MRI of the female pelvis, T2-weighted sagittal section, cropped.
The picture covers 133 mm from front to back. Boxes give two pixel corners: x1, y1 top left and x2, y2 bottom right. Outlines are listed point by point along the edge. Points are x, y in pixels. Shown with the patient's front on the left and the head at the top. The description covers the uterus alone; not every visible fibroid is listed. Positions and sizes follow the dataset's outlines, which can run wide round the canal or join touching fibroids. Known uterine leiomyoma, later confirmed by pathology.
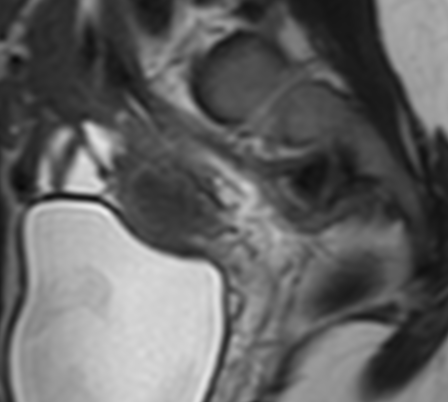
The plane lies through the lateral part of the uterus.
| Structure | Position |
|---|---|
| uterus with any fibroids | outline 150,163 170,163 183,168 216,206 219,224 213,229 196,231 183,246 150,234 125,193 127,178 140,165 |